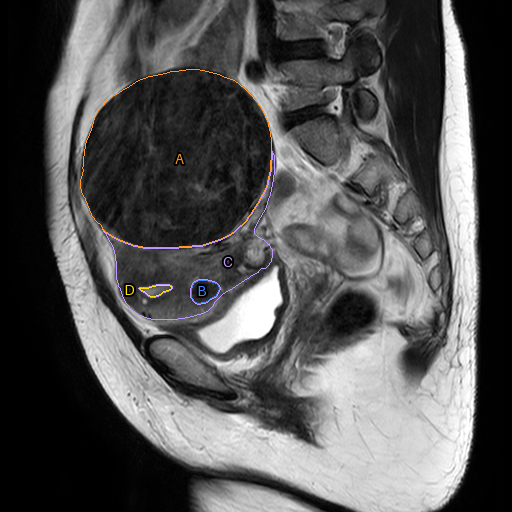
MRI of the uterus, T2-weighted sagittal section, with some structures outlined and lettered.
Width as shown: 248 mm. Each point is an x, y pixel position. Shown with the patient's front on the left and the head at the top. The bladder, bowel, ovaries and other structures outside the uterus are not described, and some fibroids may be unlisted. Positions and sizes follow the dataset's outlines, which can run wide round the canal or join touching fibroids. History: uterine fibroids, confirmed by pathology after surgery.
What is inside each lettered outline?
A: fibroid 1
B: fibroid 2
C: myometrium
D: endometrium
Level: through the body of the uterus and its endometrium. This slice shows at least two fibroids. Fibroid 1 at (180, 159): 9.8 x 8.8 cm. Fibroid 2 at (202, 291): 1.5 x 1.2 cm, intramural, in the anterior uterine body. Both are T2 hypointense to the myometrium.